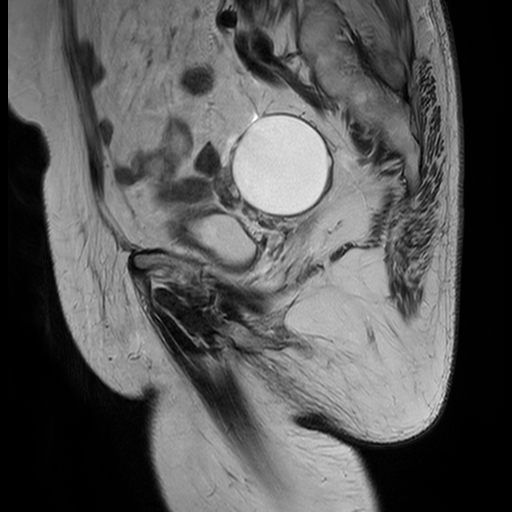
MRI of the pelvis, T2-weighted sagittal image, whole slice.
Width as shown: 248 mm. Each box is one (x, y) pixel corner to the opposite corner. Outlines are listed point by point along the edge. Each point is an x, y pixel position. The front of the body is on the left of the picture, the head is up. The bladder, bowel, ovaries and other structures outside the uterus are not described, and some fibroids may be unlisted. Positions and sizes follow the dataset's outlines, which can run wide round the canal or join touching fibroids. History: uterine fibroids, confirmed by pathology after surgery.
The slice passes through the lateral part of the uterus.
On this image:
- Uterus with any fibroids: box (214, 177) to (239, 208)